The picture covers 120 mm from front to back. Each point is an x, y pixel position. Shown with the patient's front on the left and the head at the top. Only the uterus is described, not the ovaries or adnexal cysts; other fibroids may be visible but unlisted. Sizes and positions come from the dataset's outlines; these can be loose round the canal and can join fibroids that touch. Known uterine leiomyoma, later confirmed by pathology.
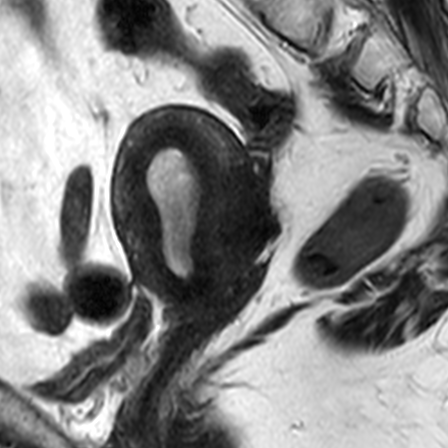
MRI of the pelvis, sagittal T2-weighted image, cropped.
The plane lies through the endometrial canal. There is an 18 x 15 mm intramural/subserosal myoma at the posterior isthmus. The distance from it to the endometrium is 5 mm.
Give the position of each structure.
The myometrium lies at (228, 188).
Endometrial canal: (172, 177).
The myoma is seen at (242, 239).